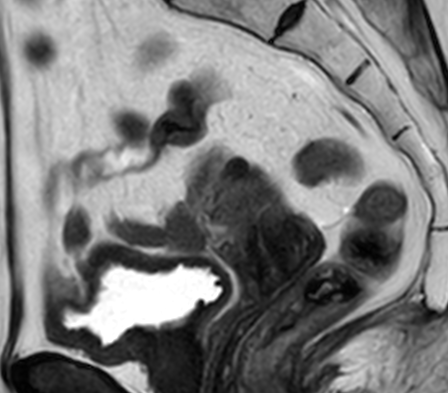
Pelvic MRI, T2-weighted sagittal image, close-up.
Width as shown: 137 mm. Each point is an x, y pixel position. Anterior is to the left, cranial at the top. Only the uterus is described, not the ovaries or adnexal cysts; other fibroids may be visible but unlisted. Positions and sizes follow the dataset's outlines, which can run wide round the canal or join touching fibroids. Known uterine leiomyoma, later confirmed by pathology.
This image runs through the endocervical canal, with the endometrium out of plane. There is a 9 x 8 mm intramural/subserosal fibroid at (236, 168).